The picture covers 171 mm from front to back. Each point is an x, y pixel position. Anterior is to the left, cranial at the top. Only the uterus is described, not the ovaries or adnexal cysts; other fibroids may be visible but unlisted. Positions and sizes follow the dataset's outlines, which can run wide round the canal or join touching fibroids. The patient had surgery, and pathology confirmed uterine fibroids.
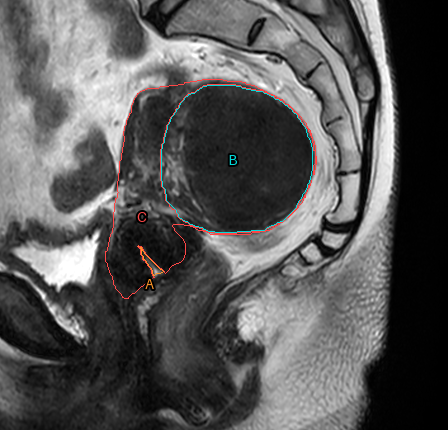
MRI of the pelvis, sagittal T2-weighted image, with some structures outlined and lettered.
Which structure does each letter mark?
A: endocervical canal
B: leiomyoma
C: myometrium and cervical stroma
The plane lies through the endocervical canal, with the endometrium out of plane. There is a 61 x 60 mm leiomyoma.